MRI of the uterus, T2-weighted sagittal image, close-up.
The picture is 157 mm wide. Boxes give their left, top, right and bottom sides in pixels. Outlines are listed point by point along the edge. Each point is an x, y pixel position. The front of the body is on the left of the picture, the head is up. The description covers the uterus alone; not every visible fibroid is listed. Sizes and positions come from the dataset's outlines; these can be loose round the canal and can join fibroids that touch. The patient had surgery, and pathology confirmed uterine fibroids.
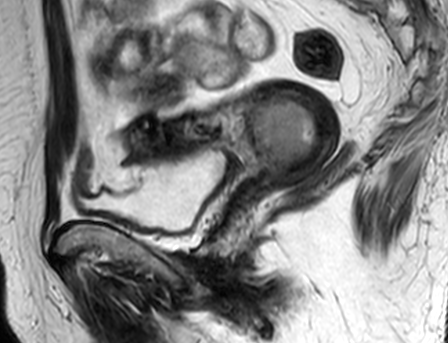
Findings: This image runs through the lateral part of the uterus, away from the endometrium. There is a 30 x 25 mm fibroid. It has heterogeneous T2 signal.
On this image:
- Whole uterus (part 1): outline (264, 80) (285, 80) (313, 89) (335, 114) (332, 145) (325, 157) (292, 177) (274, 177) (256, 168) (252, 144) (237, 115) (237, 100)
- Whole uterus (part 2): outline (151, 112) (158, 119) (212, 114) (217, 119) (217, 136) (215, 141) (193, 154) (155, 158) (140, 163) (121, 163) (126, 147) (116, 134)
- Fibroid: outline (271, 94) (300, 96) (317, 116) (321, 150) (305, 170) (274, 172) (264, 162) (256, 144) (253, 107) (260, 98)
Impression: Uterine fibroid, 30 x 25 mm in this plane.